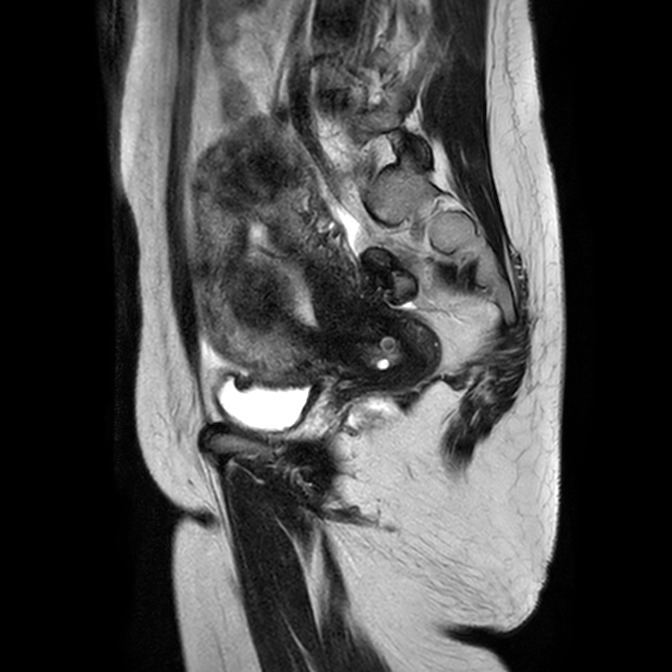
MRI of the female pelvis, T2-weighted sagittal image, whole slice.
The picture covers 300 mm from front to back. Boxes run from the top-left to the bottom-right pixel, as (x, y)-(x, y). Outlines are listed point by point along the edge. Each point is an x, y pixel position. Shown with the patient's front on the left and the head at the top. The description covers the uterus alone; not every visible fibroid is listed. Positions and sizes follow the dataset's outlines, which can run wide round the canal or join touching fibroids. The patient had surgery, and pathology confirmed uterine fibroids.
Level: through the endometrial and endocervical canals. The uterus is 139 x 96 mm on this image, fibroids included. This slice shows at least two fibroids. Fibroid 1: 29 x 28 mm. Fibroid 2: 28 x 24 mm, high in the posterior body, near the fundus. Both are T2 hypointense to the myometrium. There are nabothian cysts, up to 7 mm.
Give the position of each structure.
The uterus with any fibroids occupies box (189, 114)-(436, 384).
The endometrial canal occupies outline (253, 221) (264, 222) (272, 245) (293, 258) (302, 268) (309, 303) (318, 329) (306, 324) (287, 308) (287, 287) (275, 267) (262, 262) (247, 263) (238, 267) (246, 252) (248, 227).
The endocervical canal lies at box (363, 346)-(403, 367).
Fibroid 1 is seen at box (227, 263)-(286, 323).
Fibroid 2 occupies box (231, 153)-(289, 200).
Nabothian cyst 1: box (380, 337)-(394, 349).
Nabothian cyst 2 is seen at box (377, 359)-(388, 370).